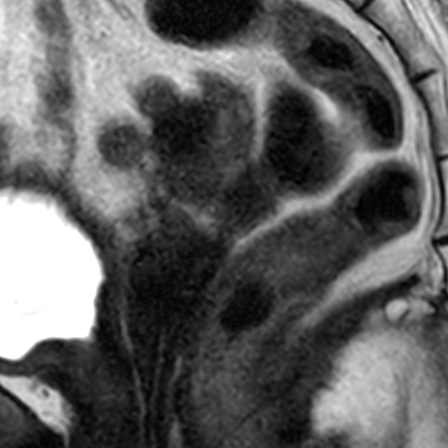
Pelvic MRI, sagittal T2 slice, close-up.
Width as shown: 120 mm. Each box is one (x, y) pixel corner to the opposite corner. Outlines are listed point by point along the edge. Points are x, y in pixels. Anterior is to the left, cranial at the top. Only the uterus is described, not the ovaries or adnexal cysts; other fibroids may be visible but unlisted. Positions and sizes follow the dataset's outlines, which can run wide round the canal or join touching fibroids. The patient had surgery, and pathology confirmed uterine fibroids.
Level: through the lateral part of the uterus, away from the endometrium. There is a 17 x 13 mm intramural/subserosal fibroid at (180, 125). It lies mostly within the myometrium and has a subserosal part. It is hypointense to the myometrium on T2.